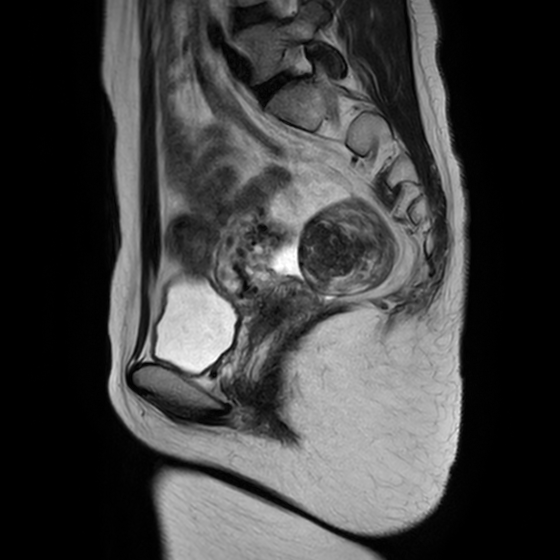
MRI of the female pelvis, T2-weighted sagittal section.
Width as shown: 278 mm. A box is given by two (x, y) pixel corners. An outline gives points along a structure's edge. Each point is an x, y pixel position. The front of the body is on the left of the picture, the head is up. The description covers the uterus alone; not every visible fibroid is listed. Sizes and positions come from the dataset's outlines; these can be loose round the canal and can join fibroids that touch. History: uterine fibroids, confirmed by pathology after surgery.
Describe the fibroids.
There is a 52 x 49 mm fibroid. It has heterogeneous T2 signal.
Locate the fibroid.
Box (297, 196)-(393, 295).
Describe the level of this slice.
The plane lies through fibroid tissue at the edge of the uterus.